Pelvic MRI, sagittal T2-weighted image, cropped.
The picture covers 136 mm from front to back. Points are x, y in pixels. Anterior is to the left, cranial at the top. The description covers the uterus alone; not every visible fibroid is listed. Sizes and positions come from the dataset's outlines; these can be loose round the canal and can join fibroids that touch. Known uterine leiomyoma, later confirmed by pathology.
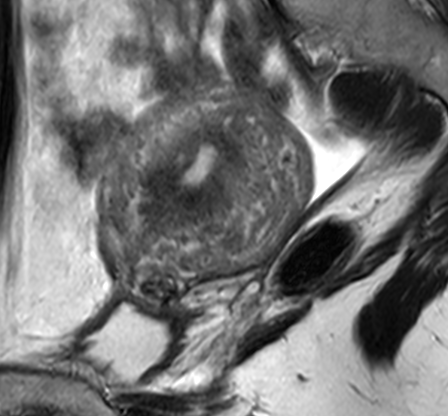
This image runs through the endometrial canal.
The myometrium is seen at (157, 235).
The endometrial canal is seen at (197, 171).